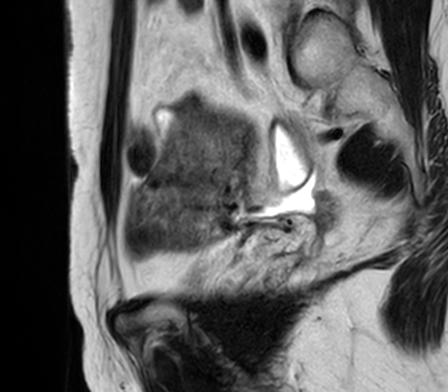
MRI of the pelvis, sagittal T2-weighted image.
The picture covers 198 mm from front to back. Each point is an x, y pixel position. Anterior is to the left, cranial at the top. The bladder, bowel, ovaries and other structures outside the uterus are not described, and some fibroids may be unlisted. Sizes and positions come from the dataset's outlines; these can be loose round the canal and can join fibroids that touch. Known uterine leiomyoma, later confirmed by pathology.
The plane lies through the lateral part of the uterus. At least two myomas are seen. Myoma 1 at (141, 152): 2.4 x 1.4 cm, heterogeneous T2 signal. Myoma 2 at (138, 239): 1.3 x 1.0 cm, intramural/subserosal, T2 hypointense to the myometrium.